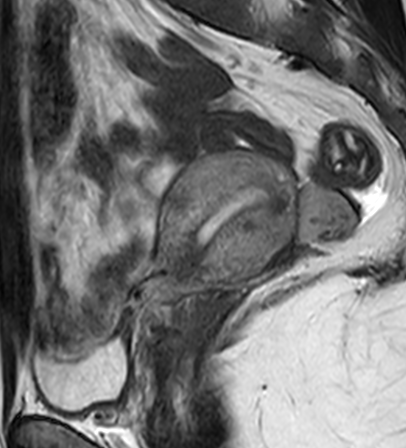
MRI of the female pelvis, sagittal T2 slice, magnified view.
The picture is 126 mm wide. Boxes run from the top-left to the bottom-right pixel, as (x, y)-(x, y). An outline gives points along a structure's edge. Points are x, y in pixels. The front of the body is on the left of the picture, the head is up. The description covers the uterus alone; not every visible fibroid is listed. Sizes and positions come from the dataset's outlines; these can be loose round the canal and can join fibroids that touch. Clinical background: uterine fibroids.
Findings: The slice passes through the endometrial canal. This slice shows at least two fibroids. Fibroid 1 at (178, 195): 9 x 8 mm, intramural/subserosal, in the anterior body. Fibroid 2 at (248, 226): 4 x 4 mm, intramural, in the posterior body. Endometrial thickness is about 4 mm here.
Impression: Uterine fibroids; the largest on this image measures 9 x 8 mm.